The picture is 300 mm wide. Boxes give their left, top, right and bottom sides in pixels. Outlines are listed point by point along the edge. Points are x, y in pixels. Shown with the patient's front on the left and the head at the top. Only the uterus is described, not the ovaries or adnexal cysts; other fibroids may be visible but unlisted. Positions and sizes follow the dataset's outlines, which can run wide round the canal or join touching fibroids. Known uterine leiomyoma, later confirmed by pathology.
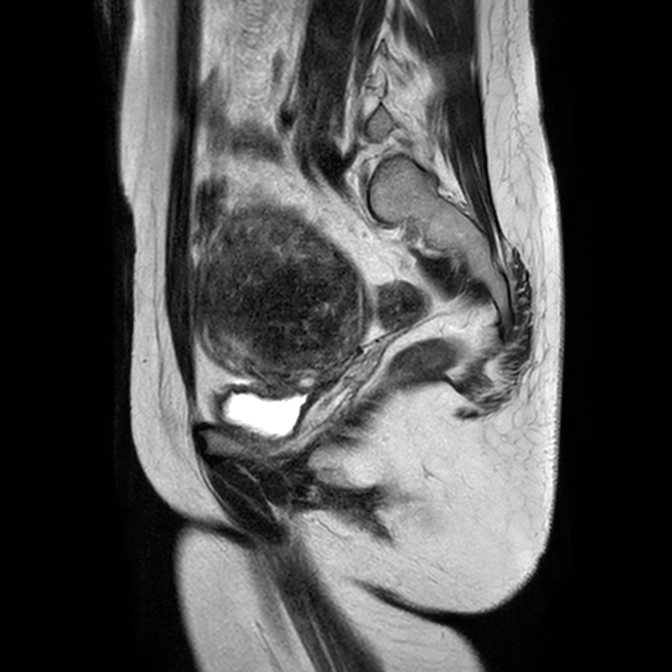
Pelvic MRI, T2-weighted sagittal section, whole slice.
The slice passes through a fibroid, away from the endometrium. A fibroid measures 81 x 73 mm. It is heterogeneous on T2, with areas of lower and higher signal.